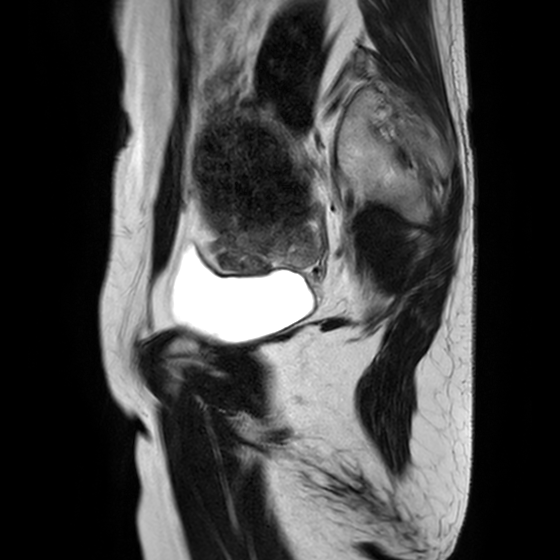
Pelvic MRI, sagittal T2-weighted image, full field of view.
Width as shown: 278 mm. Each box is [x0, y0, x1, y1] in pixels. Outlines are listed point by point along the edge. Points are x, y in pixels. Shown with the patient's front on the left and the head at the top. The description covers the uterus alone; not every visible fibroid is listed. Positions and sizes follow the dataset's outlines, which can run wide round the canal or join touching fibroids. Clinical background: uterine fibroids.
The slice passes through the lateral part of the uterus, away from the endometrium. An intramural/subserosal myoma measures 6.1 x 5.2 cm. This slice cuts it off-center. It is T2 hypointense to the myometrium.